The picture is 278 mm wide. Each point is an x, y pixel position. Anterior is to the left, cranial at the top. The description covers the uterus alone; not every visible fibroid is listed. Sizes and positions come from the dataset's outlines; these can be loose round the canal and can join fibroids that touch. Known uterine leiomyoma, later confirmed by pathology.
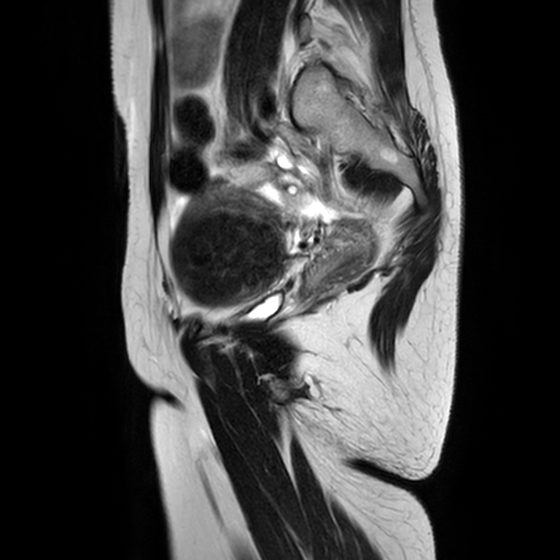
MRI of the female pelvis, T2-weighted sagittal image, whole slice.
The plane lies through the lateral part of the uterus. A myoma measures 59 x 50 mm. It is hypointense to the myometrium on T2.